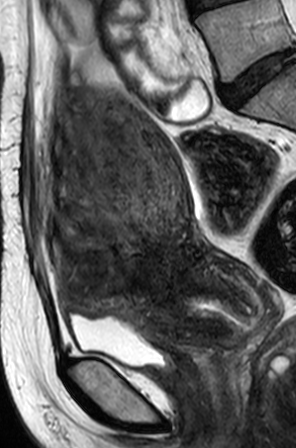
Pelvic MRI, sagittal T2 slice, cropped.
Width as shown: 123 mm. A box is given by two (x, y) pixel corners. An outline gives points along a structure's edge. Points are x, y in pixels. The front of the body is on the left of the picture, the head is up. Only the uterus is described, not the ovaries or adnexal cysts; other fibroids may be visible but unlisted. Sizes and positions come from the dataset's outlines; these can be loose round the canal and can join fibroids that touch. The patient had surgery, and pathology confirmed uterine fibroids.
This image runs through the endocervical canal, with the endometrium out of plane. A fibroid measures 38 x 37 mm. It is about isointense to the myometrium on T2.
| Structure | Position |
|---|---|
| uterus with any fibroids | outline (64, 84) (120, 92) (171, 141) (199, 229) (237, 262) (260, 306) (258, 319) (249, 322) (238, 344) (196, 343) (145, 323) (134, 306) (82, 307) (60, 295) (45, 232) (53, 188) (47, 148) (52, 101) |
| endocervical canal | outline (197, 298) (227, 302) (234, 311) (248, 319) (249, 324) (244, 330) (235, 330) (220, 318) (190, 314) (185, 310) (184, 303) |
| fibroid | outline (90, 215) (103, 215) (126, 225) (139, 249) (139, 265) (129, 285) (99, 298) (72, 295) (61, 283) (55, 258) (58, 229) |